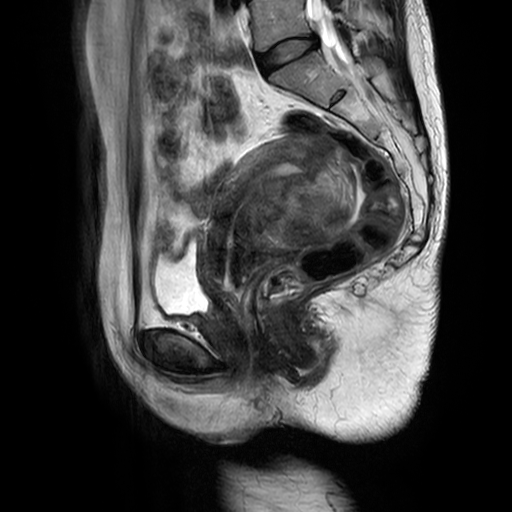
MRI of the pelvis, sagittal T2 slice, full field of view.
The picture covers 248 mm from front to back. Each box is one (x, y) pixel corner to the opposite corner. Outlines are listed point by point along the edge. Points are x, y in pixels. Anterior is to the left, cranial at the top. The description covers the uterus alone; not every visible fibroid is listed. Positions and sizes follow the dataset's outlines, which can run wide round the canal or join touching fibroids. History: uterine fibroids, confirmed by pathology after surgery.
The plane lies through the endometrial and endocervical canals. Retroverted uterus. In this plane the uterus measures 92 x 60 mm, fibroids included. At least two fibroids are seen. Fibroid 1: 21 x 14 mm, in the posterior body. Fibroid 2: 14 x 9 mm, intramural, in the posterior fundus, reaching the serosa. Both are T2 hypointense to the myometrium. Fibroid 1 is larger on neighboring slices. The endometrium is about 6 mm thick on this image.
Uterus with any fibroids: outline 295,131 323,133 346,152 356,179 353,212 328,242 305,244 275,256 242,287 224,290 210,282 204,270 211,202 246,153.
The endometrial and endocervical canal lies at outline 282,162 292,163 304,172 293,172 288,175 275,175 262,179 256,186 250,198 240,208 233,222 229,259 229,279 234,288 233,290 224,290 222,288 222,284 226,268 226,238 232,216 257,176 271,165.
Fibroid 1 occupies outline 290,219 305,219 313,222 321,230 324,241 304,245 287,245 283,234.
Fibroid 2 occupies outline 341,207 348,208 349,214 346,221 341,225 326,225 323,221 326,214 331,210.